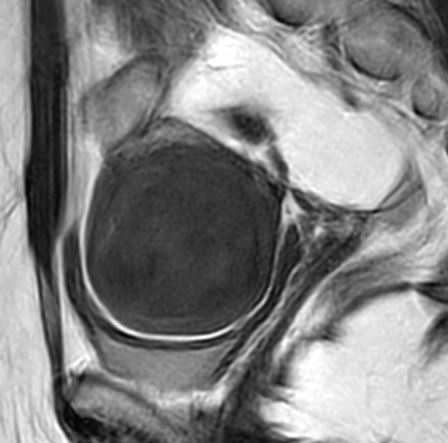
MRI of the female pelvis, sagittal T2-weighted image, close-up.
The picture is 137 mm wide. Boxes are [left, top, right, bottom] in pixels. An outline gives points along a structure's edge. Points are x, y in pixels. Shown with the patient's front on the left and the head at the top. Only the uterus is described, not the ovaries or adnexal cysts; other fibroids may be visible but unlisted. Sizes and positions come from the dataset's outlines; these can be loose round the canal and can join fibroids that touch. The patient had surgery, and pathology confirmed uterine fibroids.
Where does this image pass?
The slice passes through the lateral part of the uterus, away from the endometrium.
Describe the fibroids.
A subserosal leiomyoma measures 6.0 x 5.9 cm. More than half of it projects beyond the myometrium. On T2 it is hypointense relative to the myometrium.
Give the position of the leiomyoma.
Box [86, 153, 272, 332].